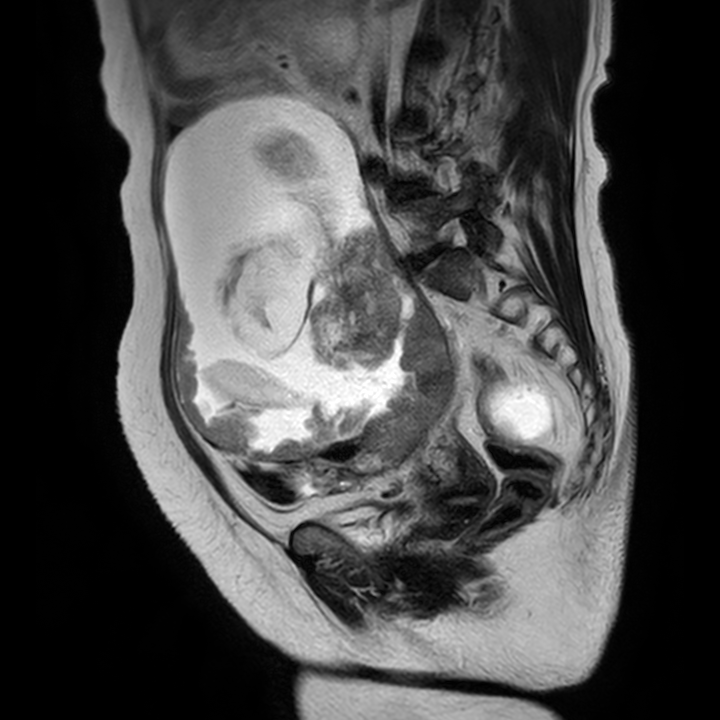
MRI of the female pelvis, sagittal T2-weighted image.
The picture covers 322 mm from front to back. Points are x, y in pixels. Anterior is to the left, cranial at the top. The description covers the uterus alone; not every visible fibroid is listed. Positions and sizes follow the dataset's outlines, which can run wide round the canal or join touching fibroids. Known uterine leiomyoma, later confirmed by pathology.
The slice passes through the cervix.
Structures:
- Cervical stroma: (437, 503)
- Endocervical canal: (471, 499)